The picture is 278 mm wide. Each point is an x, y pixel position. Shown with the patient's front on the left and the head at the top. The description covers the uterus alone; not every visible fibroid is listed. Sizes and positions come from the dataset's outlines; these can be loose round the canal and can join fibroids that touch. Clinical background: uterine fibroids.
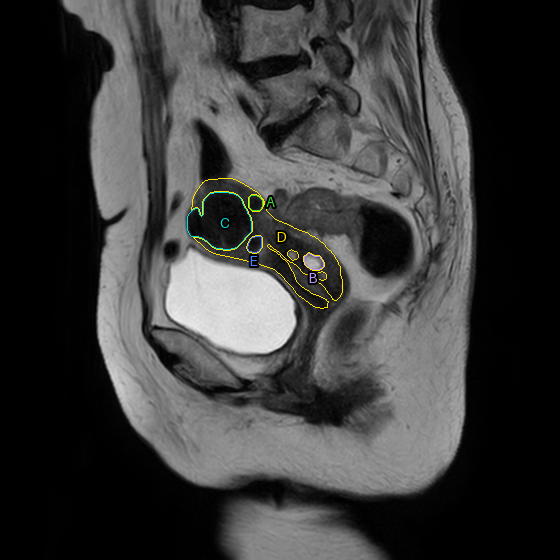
MRI of the pelvis, T2-weighted sagittal image, with lettered outlines.
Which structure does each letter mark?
A: fibroid 3
B: nabothian cyst
C: fibroid 1
D: myometrium and cervical stroma
E: fibroid 2
This image runs through the endometrial and endocervical canals. Three fibroids are recorded on this image. Fibroid 1 at (225, 223): 33 x 29 mm, intramural/subserosal, T2 hypointense to the myometrium. Fibroid 2 at (255, 244): 10 x 7 mm. Fibroid 3 at (255, 202): 9 x 8 mm, intramural/subserosal. At least three nabothian cysts are seen, the largest 11 mm.